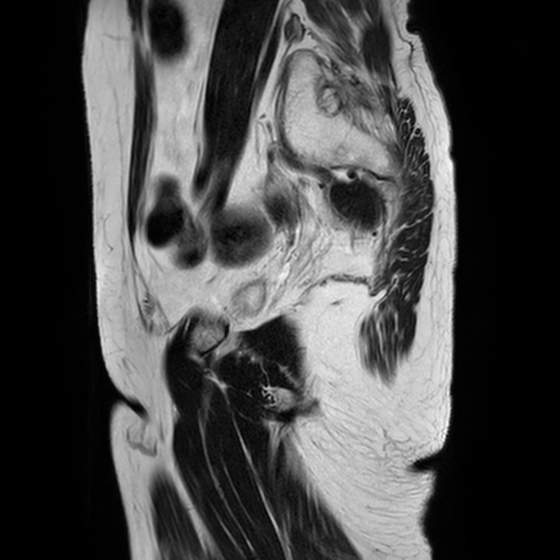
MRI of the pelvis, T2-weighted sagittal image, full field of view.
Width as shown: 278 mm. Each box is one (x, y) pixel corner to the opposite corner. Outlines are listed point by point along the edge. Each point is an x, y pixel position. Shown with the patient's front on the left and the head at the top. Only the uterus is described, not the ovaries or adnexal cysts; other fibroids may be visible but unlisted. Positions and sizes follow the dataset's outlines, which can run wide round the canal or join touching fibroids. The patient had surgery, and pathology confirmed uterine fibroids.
The slice passes through fibroid tissue at the edge of the uterus. An 18 x 13 mm myoma is seen at (279, 212). It is larger on neighboring slices.